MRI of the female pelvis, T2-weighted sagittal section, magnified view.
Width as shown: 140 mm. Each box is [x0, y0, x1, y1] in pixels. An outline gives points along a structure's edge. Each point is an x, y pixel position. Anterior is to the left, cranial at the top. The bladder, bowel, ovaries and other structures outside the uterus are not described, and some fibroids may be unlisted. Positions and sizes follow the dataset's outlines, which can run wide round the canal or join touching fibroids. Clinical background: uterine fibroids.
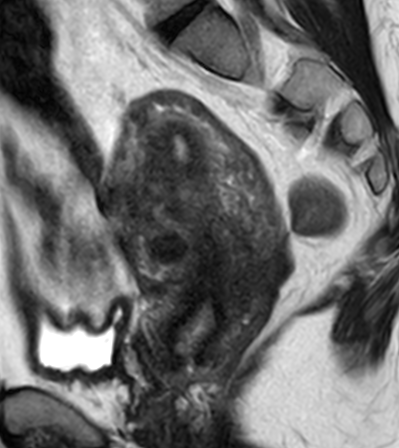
The slice passes through the endometrial and endocervical canals. The uterus is 101 x 65 mm on this image, fibroids included. This slice shows at least three fibroids. Fibroid 1 at (170, 247): 15 x 12 mm, intramural, low in the anterior body, near the isthmus, T2 hypointense to the myometrium. Fibroid 2 at (124, 199): 14 x 13 mm, intramural, in the anterior body. Fibroid 3 at (145, 114): 10 x 8 mm, intramural, in the fundus, T2 isointense to the myometrium.